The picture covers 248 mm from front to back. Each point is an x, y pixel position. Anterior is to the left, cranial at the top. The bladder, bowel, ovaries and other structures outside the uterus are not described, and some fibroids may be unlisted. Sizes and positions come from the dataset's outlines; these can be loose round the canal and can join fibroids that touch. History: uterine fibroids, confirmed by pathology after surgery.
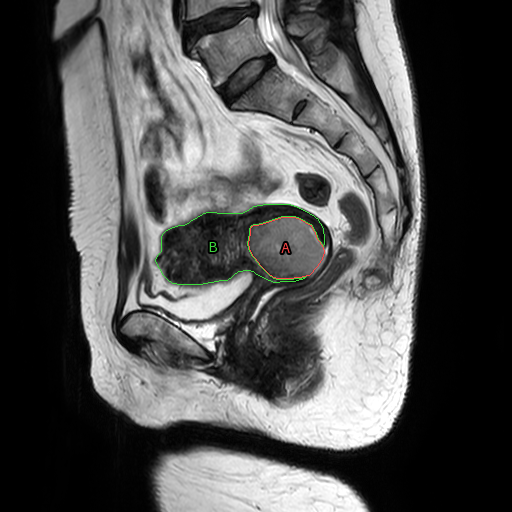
MRI of the uterus, sagittal T2-weighted image, with some structures outlined and lettered.
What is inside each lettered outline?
A: fibroid
B: myometrium
This image runs through the lateral part of the uterus. A 3.8 x 3.1 cm fibroid is seen. It has intermediate T2 signal.